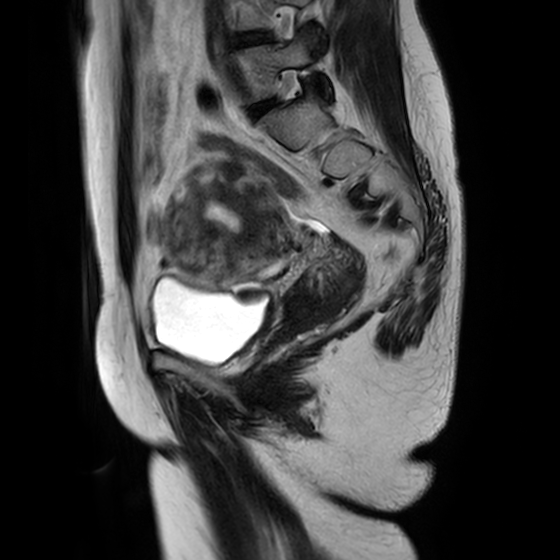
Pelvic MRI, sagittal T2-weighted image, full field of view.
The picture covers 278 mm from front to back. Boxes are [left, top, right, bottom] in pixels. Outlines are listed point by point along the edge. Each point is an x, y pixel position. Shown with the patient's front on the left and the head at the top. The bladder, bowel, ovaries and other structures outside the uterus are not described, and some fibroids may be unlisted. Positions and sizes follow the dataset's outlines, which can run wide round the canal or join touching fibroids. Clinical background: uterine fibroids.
Level: through the body of the uterus and its endometrium. This slice shows at least two fibroids. Fibroid 1: 1.3 x 1.0 cm, intramural/subserosal, in the posterior fundus, T2 hypointense to the myometrium. Fibroid 2: 1.1 x 0.8 cm.
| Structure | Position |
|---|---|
| uterus (part 1) | outline 207,160 246,163 269,182 294,227 295,244 289,251 225,281 196,279 172,264 163,249 171,187 190,167 |
| uterus (part 2) | outline 333,261 348,261 354,269 352,282 345,298 311,320 287,321 287,298 295,282 |
| endometrium | outline 210,200 223,204 235,214 239,219 238,232 233,231 220,221 208,219 206,217 205,212 |
| fibroid 1 | outline 227,162 241,163 245,167 244,173 236,178 227,180 221,168 221,165 |
| fibroid 2 | box [237, 287, 258, 302] |